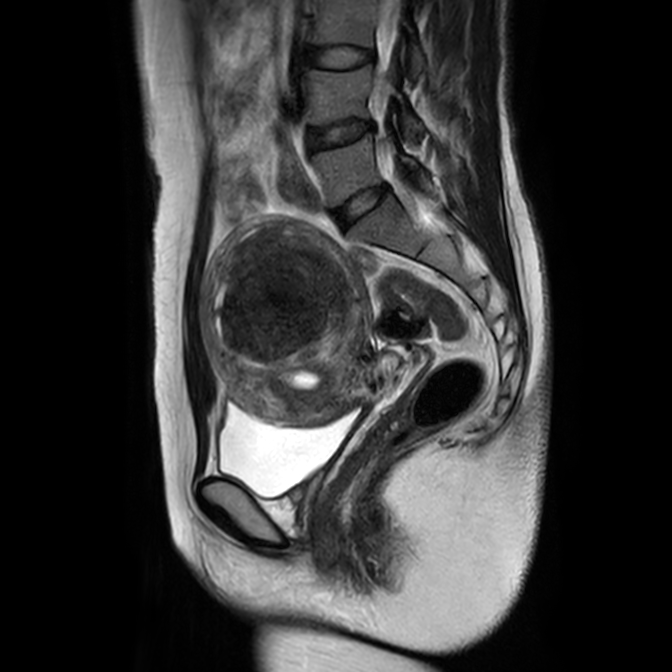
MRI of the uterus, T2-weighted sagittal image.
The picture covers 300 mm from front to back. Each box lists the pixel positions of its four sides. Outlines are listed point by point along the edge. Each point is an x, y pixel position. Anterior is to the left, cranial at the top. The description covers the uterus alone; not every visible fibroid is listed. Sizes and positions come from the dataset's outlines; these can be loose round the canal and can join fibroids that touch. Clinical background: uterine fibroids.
The plane lies through the endometrial canal. A 6.5 x 6.3 cm myoma is seen in the posterior body and fundus. On T2 it is hypointense relative to the myometrium.